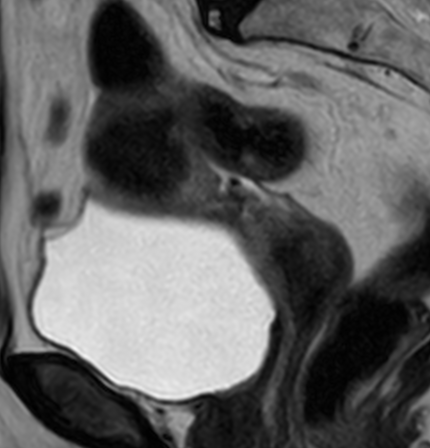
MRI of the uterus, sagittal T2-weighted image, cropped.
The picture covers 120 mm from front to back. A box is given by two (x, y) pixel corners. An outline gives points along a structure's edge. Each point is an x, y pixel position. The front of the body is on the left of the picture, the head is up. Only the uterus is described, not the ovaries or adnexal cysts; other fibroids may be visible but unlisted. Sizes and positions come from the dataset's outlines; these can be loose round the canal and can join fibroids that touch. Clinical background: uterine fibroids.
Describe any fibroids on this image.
A 30 x 26 mm intramural/subserosal myoma is seen at (137, 155). It lies mostly within the myometrium and has a subserosal part. It is hypointense to the myometrium on T2.
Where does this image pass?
This image runs through the myometrium beside the endometrial canal.
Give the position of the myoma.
Box (87, 110)-(189, 197).